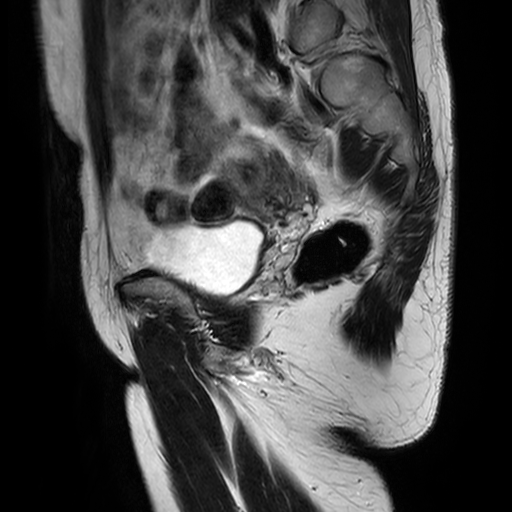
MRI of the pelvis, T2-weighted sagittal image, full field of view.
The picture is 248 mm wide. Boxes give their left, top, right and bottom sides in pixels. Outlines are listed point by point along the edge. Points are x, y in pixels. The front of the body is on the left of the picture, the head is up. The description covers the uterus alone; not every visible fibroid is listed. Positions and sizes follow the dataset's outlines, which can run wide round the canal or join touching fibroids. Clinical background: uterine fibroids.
This image runs through the myometrium, at the margin of the endometrial canal. A subserosal leiomyoma off the anterior body measures 24 x 18 mm. It is mostly exophytic. It is hypointense to the myometrium on T2.
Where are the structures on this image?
Uterus: outline (274, 149) (288, 162) (295, 177) (312, 191) (312, 205) (307, 203) (292, 209) (270, 226) (235, 202) (219, 220) (193, 216) (192, 203) (198, 191) (223, 177) (221, 170) (227, 158) (251, 157).
The endometrium occupies box left=247, top=169, right=251, bottom=172.
The leiomyoma occupies outline (213, 180) (223, 180) (230, 186) (231, 209) (219, 220) (196, 218) (192, 214) (192, 203) (198, 191).